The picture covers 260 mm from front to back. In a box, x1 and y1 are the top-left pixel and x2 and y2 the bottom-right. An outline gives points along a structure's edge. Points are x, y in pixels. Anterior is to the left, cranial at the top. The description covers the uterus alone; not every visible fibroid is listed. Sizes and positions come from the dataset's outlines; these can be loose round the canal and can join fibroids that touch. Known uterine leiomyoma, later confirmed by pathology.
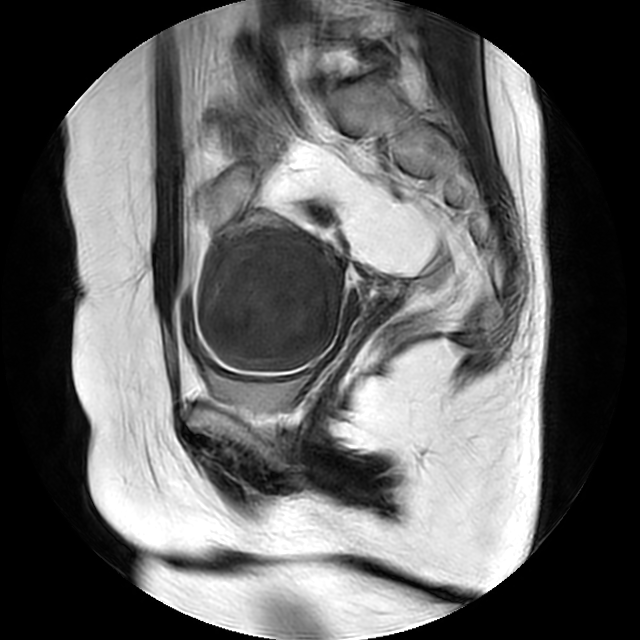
MRI of the female pelvis, sagittal T2-weighted image, whole slice.
Level: through the lateral part of the uterus. There is a 60 x 59 mm subserosal fibroid. It is T2 hypointense to the myometrium.